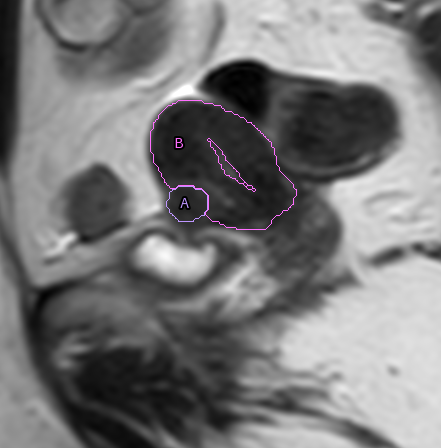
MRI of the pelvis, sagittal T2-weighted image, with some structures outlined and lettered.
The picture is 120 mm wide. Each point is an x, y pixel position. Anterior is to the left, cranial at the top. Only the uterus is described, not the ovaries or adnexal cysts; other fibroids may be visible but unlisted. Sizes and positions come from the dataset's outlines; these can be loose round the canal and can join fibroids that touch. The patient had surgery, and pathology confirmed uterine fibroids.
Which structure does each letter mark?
A: myoma
B: myometrium
The plane lies through the uterine canal. A myoma at (187, 203) measures 1.2 x 1.1 cm. It is about isointense to the myometrium on T2.